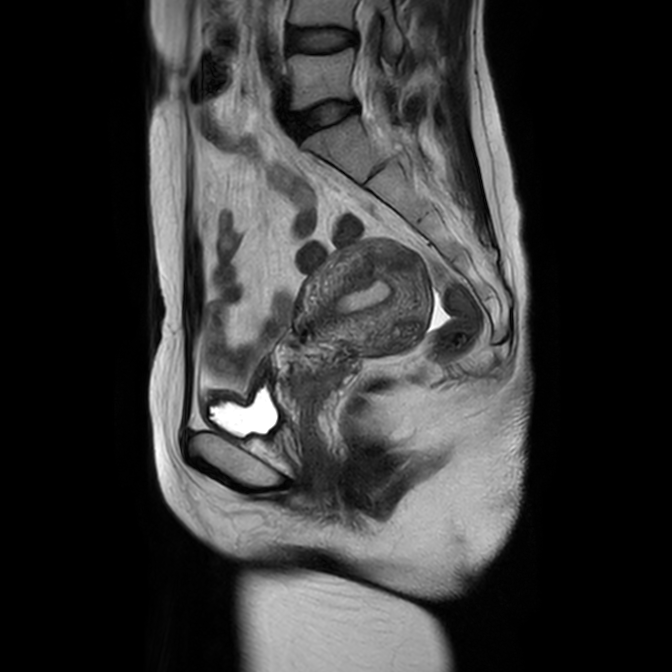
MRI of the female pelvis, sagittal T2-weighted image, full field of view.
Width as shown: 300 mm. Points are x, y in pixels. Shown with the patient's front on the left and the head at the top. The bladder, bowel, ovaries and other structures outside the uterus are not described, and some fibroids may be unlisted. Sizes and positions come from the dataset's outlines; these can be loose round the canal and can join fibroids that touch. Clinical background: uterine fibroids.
This image runs through the body of the uterus and its endometrium. There is a 2.2 x 1.2 cm intramural/subserosal fibroid in the posterior body just below the fundus. It lies mostly within the myometrium and has a subserosal part. It is larger on neighboring slices. The endometrium is about 7 mm thick on this image.
[{"name": "myometrium", "at": "(359, 265)"}, {"name": "endometrium", "at": "(352, 302)"}, {"name": "fibroid", "at": "(403, 335)"}]